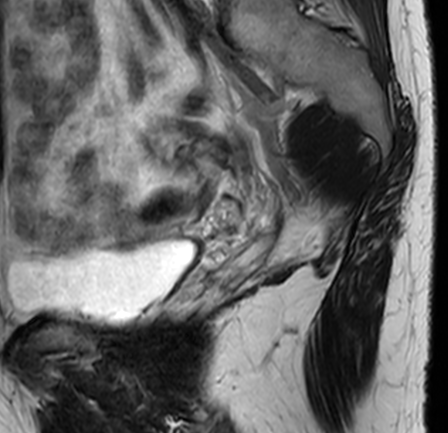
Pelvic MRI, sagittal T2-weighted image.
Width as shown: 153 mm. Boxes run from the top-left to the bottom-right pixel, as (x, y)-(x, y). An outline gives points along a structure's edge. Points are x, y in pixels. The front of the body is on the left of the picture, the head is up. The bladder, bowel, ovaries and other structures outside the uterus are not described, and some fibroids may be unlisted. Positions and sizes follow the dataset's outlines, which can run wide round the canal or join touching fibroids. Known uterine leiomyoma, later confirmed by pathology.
Findings: The slice passes through a fibroid, away from the endometrium. There is a 1.6 x 1.1 cm fibroid at (162, 203). On T2 it is hypointense relative to the myometrium.
Impression: Uterine fibroid, 1.6 x 1.1 cm in this plane.